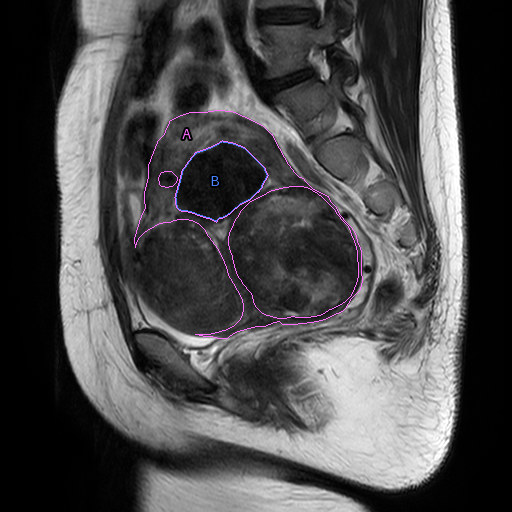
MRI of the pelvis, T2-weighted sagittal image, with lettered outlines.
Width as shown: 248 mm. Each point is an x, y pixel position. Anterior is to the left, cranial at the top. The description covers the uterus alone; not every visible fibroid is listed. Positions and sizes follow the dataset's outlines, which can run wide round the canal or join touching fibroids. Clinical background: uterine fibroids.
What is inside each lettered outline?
A: myometrium
B: fibroid 3
The plane lies through the lateral part of the uterus. At least four fibroids are seen. Fibroid 1 at (291, 250): 6.7 x 6.2 cm, intramural/subserosal, heterogeneous T2 signal. Fibroid 2 at (180, 277): 6.3 x 4.9 cm, intramural/subserosal. Fibroid 3 at (215, 181): 4.7 x 3.6 cm, T2 hypointense to the myometrium. Fibroid 4 at (166, 179): 9 x 8 mm.